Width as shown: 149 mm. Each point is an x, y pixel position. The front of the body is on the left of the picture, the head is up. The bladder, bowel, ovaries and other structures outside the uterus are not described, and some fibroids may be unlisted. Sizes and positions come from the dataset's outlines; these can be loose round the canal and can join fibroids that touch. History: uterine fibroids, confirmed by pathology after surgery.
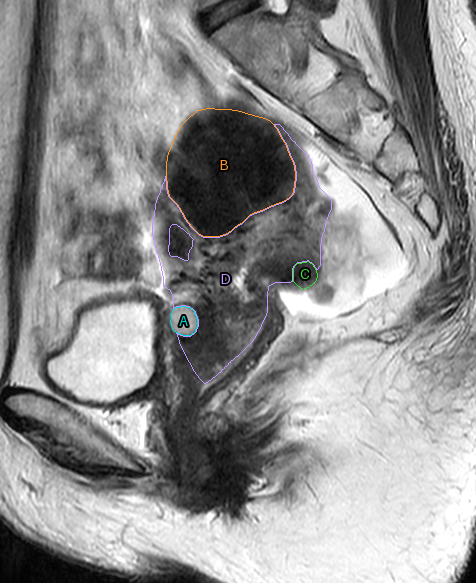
MRI of the uterus, T2-weighted sagittal image, with lettered outlines.
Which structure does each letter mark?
A: nabothian cyst
B: leiomyoma 1
C: leiomyoma 3
D: myometrium
Level: through the lateral part of the uterus. At least three leiomyomas are seen. Leiomyoma 1 at (224, 165): 42 x 41 mm, intramural/subserosal. Leiomyoma 2 at (180, 242): 12 x 8 mm. Leiomyoma 3 at (305, 274): 9 x 8 mm, intramural/subserosal. All are hypointense to the myometrium on T2. Leiomyoma 1 lies mostly within the myometrium and has a subserosal part. A 10 mm nabothian cyst is seen.